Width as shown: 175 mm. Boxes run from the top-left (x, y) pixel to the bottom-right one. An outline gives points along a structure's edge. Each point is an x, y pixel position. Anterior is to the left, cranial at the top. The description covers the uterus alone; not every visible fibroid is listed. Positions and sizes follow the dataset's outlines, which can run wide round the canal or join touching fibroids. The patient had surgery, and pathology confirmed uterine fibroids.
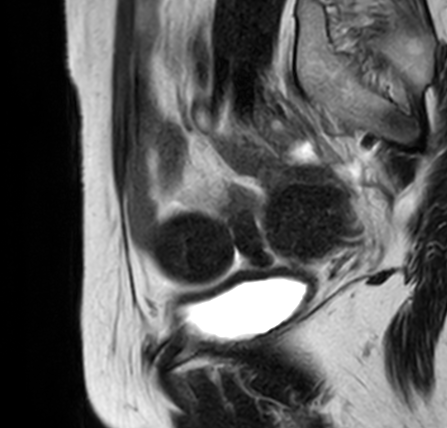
MRI of the uterus, sagittal T2-weighted image, cropped.
This image runs through a fibroid, away from the endometrium. At least two leiomyomas are seen. Leiomyoma 1: 46 x 35 mm. Leiomyoma 2: 34 x 31 mm. Both are T2 hypointense to the myometrium.
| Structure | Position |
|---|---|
| leiomyoma 1 | box (158, 210) to (274, 283) |
| leiomyoma 2 | box (266, 185) to (345, 256) |